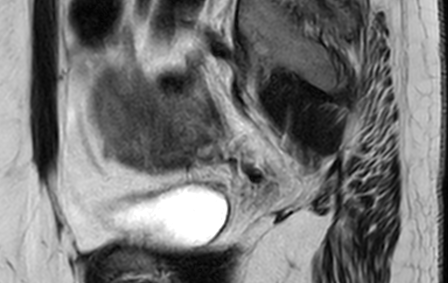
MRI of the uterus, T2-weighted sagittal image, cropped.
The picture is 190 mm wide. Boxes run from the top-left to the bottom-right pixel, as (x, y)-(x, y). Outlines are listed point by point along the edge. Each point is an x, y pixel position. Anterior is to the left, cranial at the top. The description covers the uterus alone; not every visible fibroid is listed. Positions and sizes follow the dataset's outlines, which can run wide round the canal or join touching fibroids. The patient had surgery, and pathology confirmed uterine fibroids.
This image runs through the lateral part of the uterus. An intramural leiomyoma at (171, 84) measures 1.7 x 1.4 cm. On T2 it is hypointense relative to the myometrium.